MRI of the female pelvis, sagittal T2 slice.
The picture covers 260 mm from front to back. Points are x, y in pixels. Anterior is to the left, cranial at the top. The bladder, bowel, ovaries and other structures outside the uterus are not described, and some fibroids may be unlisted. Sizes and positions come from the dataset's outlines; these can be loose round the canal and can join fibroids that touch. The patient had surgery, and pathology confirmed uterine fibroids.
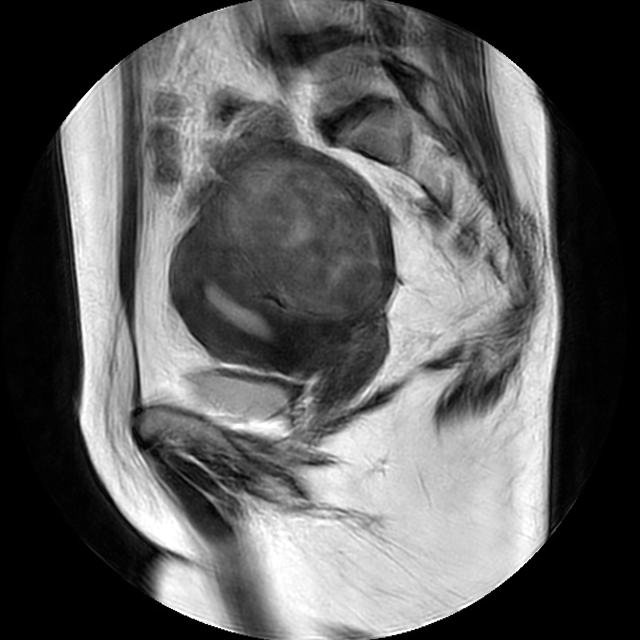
Level: through the body of the uterus and its endometrium. This slice shows at least two leiomyomas. Leiomyoma 1: 7.8 x 5.3 cm, intramural, in the posterior uterine body, intermediate T2 signal. Leiomyoma 2: 10 x 7 mm, intramural/subserosal, at the anterior fundus. Endometrial thickness is about 8 mm here.
[{"name": "myometrium", "at": "(303, 345)"}, {"name": "endometrium", "at": "(248, 321)"}, {"name": "leiomyoma 1", "at": "(295, 230)"}, {"name": "leiomyoma 2", "at": "(181, 301)"}]